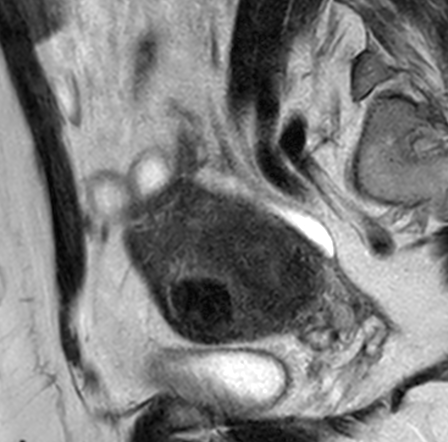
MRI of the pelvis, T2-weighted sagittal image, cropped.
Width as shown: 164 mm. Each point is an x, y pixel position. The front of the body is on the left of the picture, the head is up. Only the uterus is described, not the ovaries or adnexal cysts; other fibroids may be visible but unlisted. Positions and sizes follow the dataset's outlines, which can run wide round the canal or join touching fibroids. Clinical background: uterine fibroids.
This image runs through the lateral part of the uterus, away from the endometrium. A 27 x 21 mm intramural fibroid is seen at (205, 303). On T2 it is hypointense relative to the myometrium.